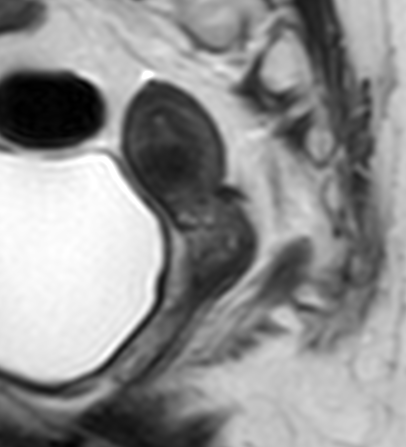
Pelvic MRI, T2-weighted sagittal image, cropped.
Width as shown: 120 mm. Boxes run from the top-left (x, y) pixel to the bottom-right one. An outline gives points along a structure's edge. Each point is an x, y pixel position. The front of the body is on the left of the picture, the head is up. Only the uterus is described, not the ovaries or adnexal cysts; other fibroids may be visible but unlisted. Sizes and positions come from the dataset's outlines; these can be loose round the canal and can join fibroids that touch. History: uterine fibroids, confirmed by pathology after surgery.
The slice passes through the myometrium, at the margin of the endometrial canal. A 1.4 x 1.1 cm intramural fibroid is seen in the anterior body. On T2 it is hypointense relative to the myometrium.
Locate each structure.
The whole uterus occupies outline 150,80 195,99 217,123 222,183 253,229 248,262 217,284 200,282 181,229 135,176 126,152 128,114.
Endometrial canal: outline 157,116 159,116 162,118 162,121 171,130 159,126 159,123 157,121 154,121 157,118.
Fibroid: outline 145,150 166,150 183,159 186,166 171,188 162,183 142,162.